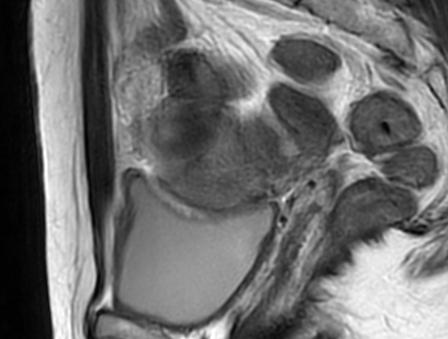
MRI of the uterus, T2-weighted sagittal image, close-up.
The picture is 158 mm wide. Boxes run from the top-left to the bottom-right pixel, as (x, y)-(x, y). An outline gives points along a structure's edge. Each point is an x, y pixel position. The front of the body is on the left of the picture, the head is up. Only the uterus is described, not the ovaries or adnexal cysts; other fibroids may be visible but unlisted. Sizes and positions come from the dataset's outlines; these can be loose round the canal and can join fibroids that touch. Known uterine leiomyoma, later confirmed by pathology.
This image runs through the lateral part of the uterus, away from the endometrium. A 25 x 18 mm myoma is seen at (186, 132). It is hypointense to the myometrium on T2.